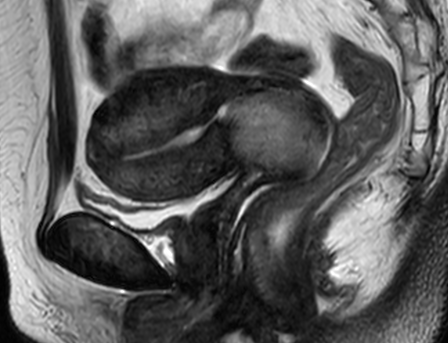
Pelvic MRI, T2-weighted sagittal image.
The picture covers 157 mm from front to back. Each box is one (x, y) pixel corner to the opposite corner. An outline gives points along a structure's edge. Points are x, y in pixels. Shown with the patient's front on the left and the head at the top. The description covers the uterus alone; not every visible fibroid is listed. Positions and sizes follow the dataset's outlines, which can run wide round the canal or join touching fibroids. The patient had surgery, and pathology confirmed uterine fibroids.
Level: through the uterine canal. A 38 x 30 mm leiomyoma is seen. It is heterogeneous on T2, with areas of lower and higher signal.
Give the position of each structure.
Uterus with any fibroids: box (86, 66) to (328, 201).
The uterine canal occupies outline 224,103 230,104 223,115 222,121 217,116 213,119 199,136 190,143 173,144 166,147 163,150 150,152 137,158 125,158 125,157 130,157 145,151 155,150 186,130 206,125 217,115 219,108.
Leiomyoma: box (223, 90) to (328, 171).